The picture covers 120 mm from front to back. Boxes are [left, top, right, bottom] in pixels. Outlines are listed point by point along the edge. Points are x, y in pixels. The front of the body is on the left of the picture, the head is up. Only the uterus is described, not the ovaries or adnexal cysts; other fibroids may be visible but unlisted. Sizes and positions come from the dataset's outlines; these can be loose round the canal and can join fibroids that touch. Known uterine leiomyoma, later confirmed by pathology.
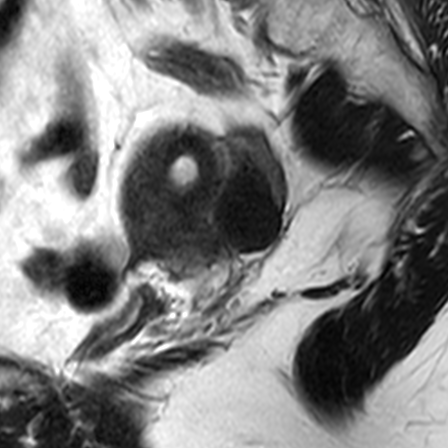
MRI of the female pelvis, sagittal T2-weighted image, magnified view.
The plane lies through the body of the uterus and its endometrium. At least two myomas are seen. Myoma 1: 2.2 x 1.8 cm, intramural/subserosal, in the posterior body just above the isthmus, T2 hypointense to the myometrium. Myoma 2: 1.8 x 1.4 cm, intramural/subserosal, T2 isointense to the myometrium. Myoma 1 lies 7 mm from the endometrium.
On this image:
- Uterus with any fibroids: outline 159,121 188,121 219,138 264,138 284,181 280,226 268,244 179,279 150,261 130,261 116,210 118,174 141,132
- Endometrial canal: box [170, 155, 196, 190]
- Myoma 1: outline 239,172 261,179 271,196 280,221 273,239 257,250 246,250 230,242 214,217 214,205 224,181
- Myoma 2: outline 186,219 208,223 219,239 219,252 201,270 170,270 158,261 154,246 172,224